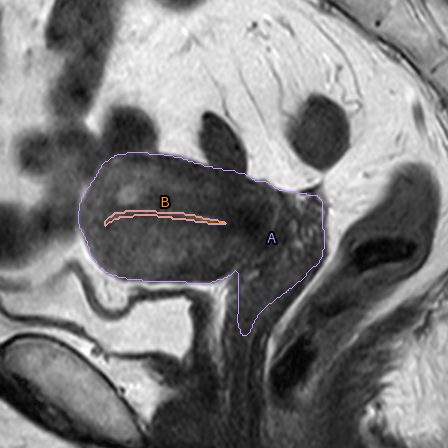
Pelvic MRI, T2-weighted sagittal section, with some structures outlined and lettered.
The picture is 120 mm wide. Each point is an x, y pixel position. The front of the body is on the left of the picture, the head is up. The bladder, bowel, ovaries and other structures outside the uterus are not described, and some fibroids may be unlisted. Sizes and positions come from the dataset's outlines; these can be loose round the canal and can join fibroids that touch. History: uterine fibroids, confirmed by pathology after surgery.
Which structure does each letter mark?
A: myometrium
B: endometrial canal
Level: through the body of the uterus and its endometrium.